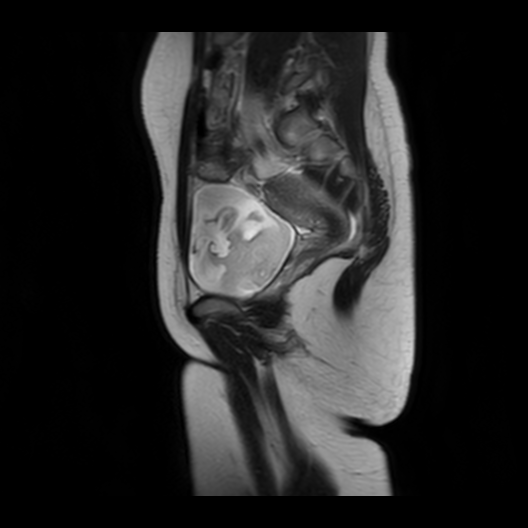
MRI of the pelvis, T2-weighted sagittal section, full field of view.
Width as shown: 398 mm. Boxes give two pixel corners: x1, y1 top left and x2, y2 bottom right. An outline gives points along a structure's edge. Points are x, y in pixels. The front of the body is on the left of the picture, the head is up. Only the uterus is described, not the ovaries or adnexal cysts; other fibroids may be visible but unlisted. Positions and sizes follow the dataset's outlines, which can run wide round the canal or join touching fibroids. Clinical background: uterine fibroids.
The plane lies through the lateral part of the uterus.
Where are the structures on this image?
Uterus: outline 287,173 307,180 318,193 345,213 349,232 339,243 325,246 314,244 308,237 309,229 305,225 286,219 271,207 265,184 270,177.